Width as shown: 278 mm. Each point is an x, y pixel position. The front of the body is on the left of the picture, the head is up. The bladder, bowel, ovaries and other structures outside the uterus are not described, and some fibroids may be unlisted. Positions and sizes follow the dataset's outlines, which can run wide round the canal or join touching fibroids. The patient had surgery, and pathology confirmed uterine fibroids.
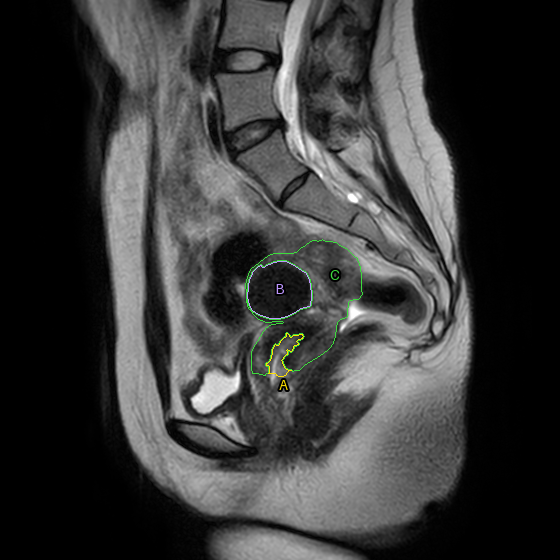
MRI of the pelvis, T2-weighted sagittal section, with lettered outlines.
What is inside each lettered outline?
A: endocervical canal
B: fibroid
C: myometrium and cervical stroma
This image runs through the cervix and its canal but beside the endometrium. There is a 3.4 x 3.0 cm intramural/subserosal fibroid. On T2 it is hypointense relative to the myometrium.